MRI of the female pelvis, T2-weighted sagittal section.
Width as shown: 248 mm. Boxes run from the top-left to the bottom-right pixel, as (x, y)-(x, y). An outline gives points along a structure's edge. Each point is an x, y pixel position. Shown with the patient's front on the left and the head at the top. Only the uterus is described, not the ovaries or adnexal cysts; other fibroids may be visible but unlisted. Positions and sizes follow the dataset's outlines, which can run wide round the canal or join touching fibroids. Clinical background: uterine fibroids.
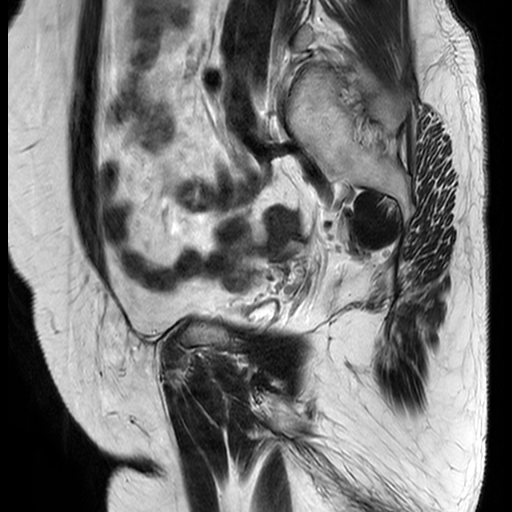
The plane lies through the lateral part of the uterus, away from the endometrium.
Structures:
- Uterus: box (222, 264)-(261, 291)